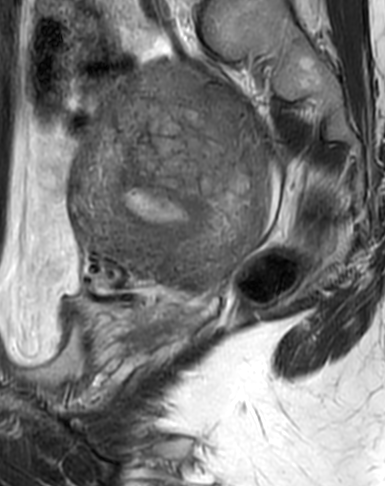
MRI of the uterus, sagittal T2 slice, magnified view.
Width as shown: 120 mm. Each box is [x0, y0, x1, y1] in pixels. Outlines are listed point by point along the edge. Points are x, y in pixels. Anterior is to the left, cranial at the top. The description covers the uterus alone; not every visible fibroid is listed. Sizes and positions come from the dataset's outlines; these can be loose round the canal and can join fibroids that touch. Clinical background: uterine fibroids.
This image runs through the endometrial canal. A 34 x 26 mm myoma is seen. This slice cuts it off-center. It is about isointense to the myometrium on T2.